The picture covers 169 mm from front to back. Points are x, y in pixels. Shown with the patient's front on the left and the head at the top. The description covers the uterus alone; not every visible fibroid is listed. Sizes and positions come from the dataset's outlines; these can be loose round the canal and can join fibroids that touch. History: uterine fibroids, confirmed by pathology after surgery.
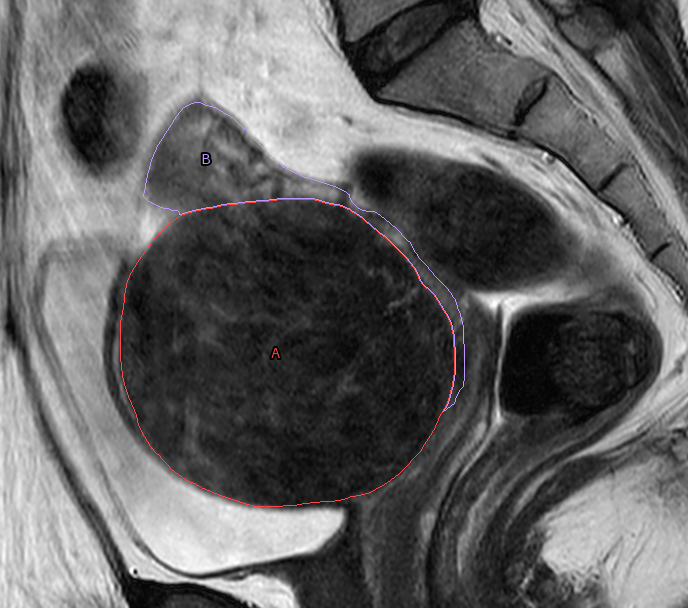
MRI of the female pelvis, sagittal T2 slice, with some structures outlined and lettered.
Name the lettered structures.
A: fibroid
B: myometrium
This image runs through the lateral part of the uterus, away from the endometrium. An 8.5 x 7.8 cm fibroid is seen. On T2 it is hypointense relative to the myometrium.